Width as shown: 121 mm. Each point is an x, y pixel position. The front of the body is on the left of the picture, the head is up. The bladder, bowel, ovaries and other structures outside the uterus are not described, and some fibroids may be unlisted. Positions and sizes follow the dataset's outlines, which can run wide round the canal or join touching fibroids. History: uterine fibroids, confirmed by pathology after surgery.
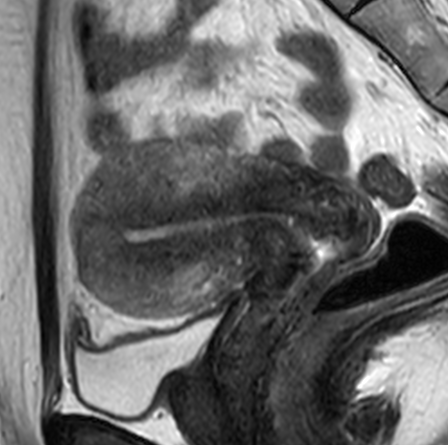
MRI of the female pelvis, T2-weighted sagittal section, close-up.
The plane lies along the endocervical canal and up the endometrial canal. The uterus lies anteverted.
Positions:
- Myometrium: (141, 186)
- Endocervical canal: (319, 250)